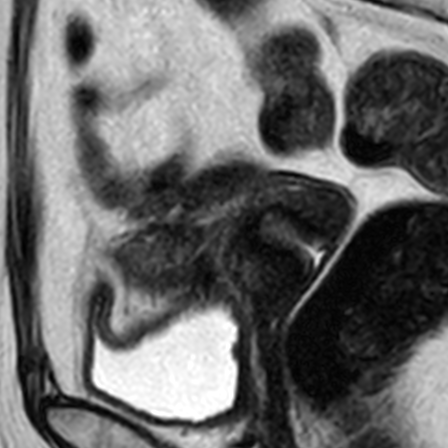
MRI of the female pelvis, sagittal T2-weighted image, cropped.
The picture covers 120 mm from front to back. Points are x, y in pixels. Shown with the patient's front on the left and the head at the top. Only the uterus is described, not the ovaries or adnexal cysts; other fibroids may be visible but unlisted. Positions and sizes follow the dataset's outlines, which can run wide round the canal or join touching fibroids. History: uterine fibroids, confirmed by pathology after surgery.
The slice passes through the cervix and its canal but beside the endometrium.
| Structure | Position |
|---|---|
| myometrium | (162, 258) |
| endocervical canal | (278, 226) |